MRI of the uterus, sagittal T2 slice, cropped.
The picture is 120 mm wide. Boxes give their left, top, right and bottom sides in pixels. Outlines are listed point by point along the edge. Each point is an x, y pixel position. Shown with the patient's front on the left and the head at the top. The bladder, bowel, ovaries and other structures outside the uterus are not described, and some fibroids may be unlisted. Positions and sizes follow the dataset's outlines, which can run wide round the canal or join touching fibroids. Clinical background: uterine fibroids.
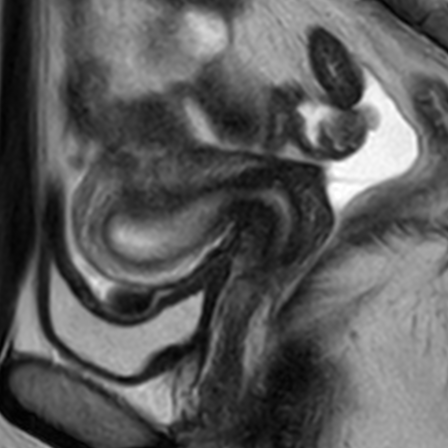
This image runs through the endometrial and endocervical canals. Anteverted uterus. At least two leiomyomas are seen. Leiomyoma 1 at (123, 160): 8 x 6 mm, intramural, high in the posterior body, near the fundus. Leiomyoma 2 at (202, 156): 7 x 6 mm, intramural/subserosal, in the posterior isthmus. Leiomyoma 1 lies 12 mm from the endometrium. Endometrial thickness is about 10 mm here.